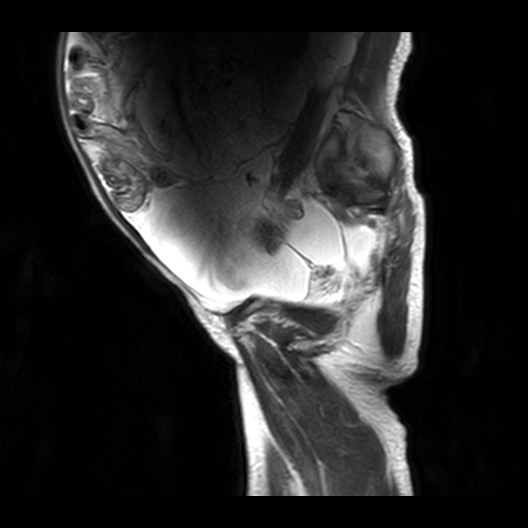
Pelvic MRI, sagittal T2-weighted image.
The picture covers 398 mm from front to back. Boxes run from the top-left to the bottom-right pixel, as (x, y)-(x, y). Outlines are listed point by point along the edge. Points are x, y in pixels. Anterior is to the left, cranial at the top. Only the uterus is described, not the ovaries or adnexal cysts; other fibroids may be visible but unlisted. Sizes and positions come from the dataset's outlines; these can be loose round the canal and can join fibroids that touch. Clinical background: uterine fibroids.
Findings: The slice passes through a fibroid, away from the endometrium. There is a 28 x 25 mm fibroid. It is heterogeneous on T2, with areas of lower and higher signal.
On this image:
- Fibroid: outline (262, 221) (286, 222) (290, 225) (289, 233) (273, 254) (268, 252) (257, 236) (257, 224)
Impression: Uterine fibroid, 28 x 25 mm in this plane.